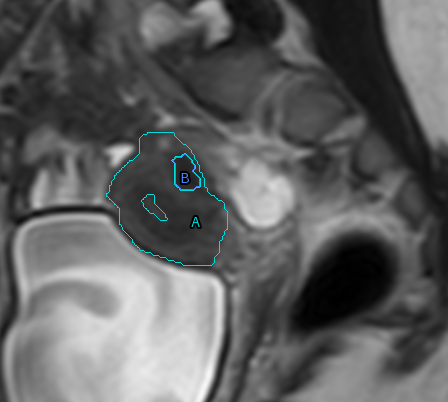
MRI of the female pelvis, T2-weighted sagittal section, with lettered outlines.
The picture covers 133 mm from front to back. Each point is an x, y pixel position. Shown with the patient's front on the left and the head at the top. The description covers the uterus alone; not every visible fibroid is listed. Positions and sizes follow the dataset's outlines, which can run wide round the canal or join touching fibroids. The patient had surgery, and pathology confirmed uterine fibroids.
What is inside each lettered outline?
A: myometrium
B: leiomyoma
The plane lies through the myometrium, at the margin of the endometrial canal. An intramural leiomyoma in the posterior body at (186, 178) measures 12 x 8 mm. It is hypointense to the myometrium on T2.